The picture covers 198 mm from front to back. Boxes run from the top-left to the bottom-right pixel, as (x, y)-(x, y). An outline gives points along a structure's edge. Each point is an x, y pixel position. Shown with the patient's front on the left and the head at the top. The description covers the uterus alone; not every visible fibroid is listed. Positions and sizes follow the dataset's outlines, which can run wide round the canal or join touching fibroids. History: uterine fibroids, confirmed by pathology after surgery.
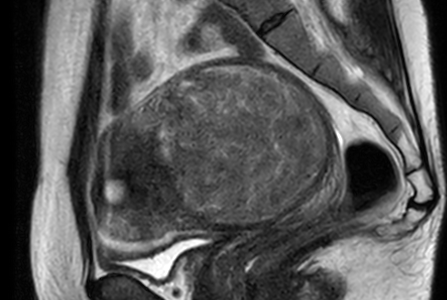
Pelvic MRI, T2-weighted sagittal section, close-up.
Findings: Level: through the uterine canal. A leiomyoma measures 7.4 x 6.8 cm.
Impression: Uterine leiomyoma, 7.4 x 6.8 cm in this plane.